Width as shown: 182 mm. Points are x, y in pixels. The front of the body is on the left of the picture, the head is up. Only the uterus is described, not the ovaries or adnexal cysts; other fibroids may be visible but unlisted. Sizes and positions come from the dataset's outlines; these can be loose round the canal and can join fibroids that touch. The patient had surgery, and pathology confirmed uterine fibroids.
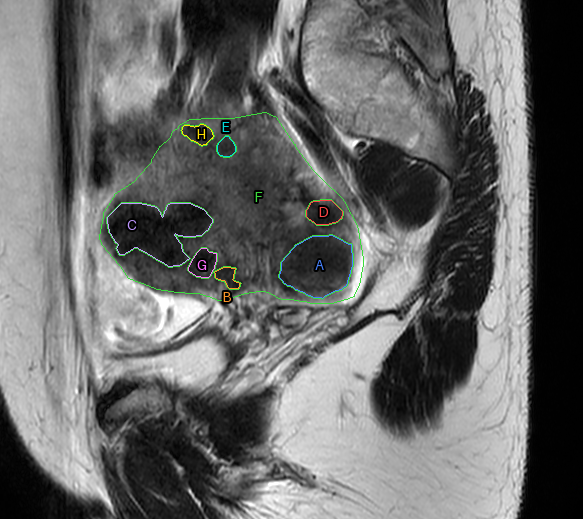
MRI of the pelvis, T2-weighted sagittal image, with some structures outlined and lettered.
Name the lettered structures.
A: myoma 2
B: myoma 6
C: myoma 1
D: myoma 3
E: myoma 7
F: myometrium
G: myoma 4
H: myoma 5
The plane lies through the lateral part of the uterus, away from the endometrium. At least seven myomas are seen. Myoma 1 at (132, 225): 33 x 20 mm, T2 hypointense to the myometrium. Myoma 2 at (320, 265): 25 x 19 mm, intramural, T2 hypointense to the myometrium. Myoma 3 at (324, 212): 12 x 8 mm, intramural, T2 hypointense to the myometrium. Myoma 4 at (202, 265): 10 x 9 mm, intramural, T2 hypointense to the myometrium. Myoma 5 at (201, 134): 10 x 7 mm, intramural. Myoma 6 at (226, 274): 9 x 7 mm, intramural. Myoma 7 at (226, 147): 7 x 6 mm, intramural.